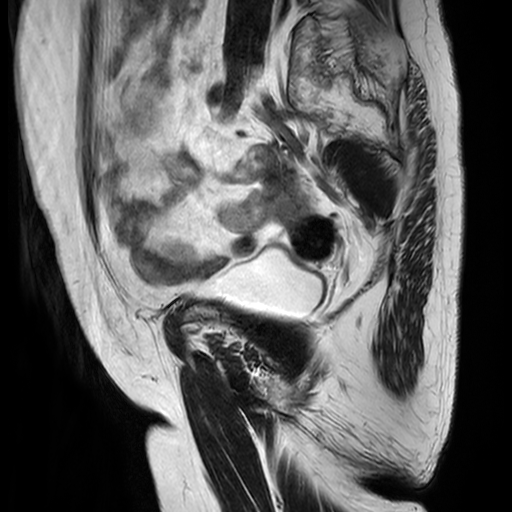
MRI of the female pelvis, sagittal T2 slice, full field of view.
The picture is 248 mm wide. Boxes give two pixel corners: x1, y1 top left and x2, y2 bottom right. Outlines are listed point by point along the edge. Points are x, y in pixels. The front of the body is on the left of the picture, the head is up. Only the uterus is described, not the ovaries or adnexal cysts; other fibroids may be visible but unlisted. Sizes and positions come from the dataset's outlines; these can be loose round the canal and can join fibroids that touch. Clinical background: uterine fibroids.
The plane lies through the lateral part of the uterus. A subserosal fibroid measures 24 x 21 mm. More than half of it projects beyond the myometrium. It is hypointense to the myometrium on T2.
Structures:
- Uterus: outline 275,158 286,160 293,168 308,206 322,218 332,220 332,252 327,257 308,260 298,256 285,228 263,205 261,176 267,162
- Fibroid: outline 317,217 333,222 332,252 323,259 303,259 293,250 290,235 302,222